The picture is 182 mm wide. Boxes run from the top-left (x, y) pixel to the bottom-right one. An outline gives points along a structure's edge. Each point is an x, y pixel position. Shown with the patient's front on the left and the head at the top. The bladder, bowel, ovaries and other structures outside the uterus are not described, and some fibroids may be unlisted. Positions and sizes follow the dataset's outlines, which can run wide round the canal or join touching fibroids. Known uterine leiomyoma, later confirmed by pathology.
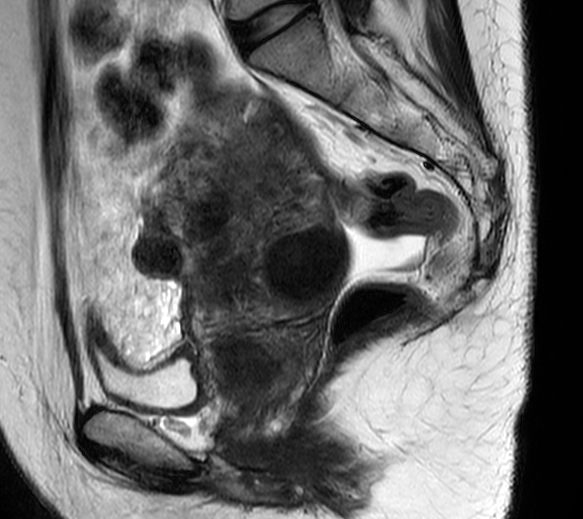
MRI of the uterus, T2-weighted sagittal section.
The slice passes through the lateral part of the uterus, away from the endometrium. At least three leiomyomas are seen. Leiomyoma 1: 2.7 x 2.3 cm. Leiomyoma 2: 1.9 x 1.4 cm, intramural. Leiomyoma 3: 1.6 x 1.3 cm, intramural/subserosal. All are hypointense to the myometrium on T2. Leiomyoma 1 is larger on neighboring slices.
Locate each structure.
The uterus is seen at outline 215,95 270,101 304,131 350,239 332,301 265,329 288,350 297,376 277,406 254,412 230,402 203,363 181,287 141,272 133,258 140,218 163,184 179,119.
Leiomyoma 1 lies at outline 315,225 325,226 336,238 341,258 338,276 307,298 288,300 267,288 260,249.
Leiomyoma 2 is seen at outline 207,199 227,200 232,211 227,227 213,238 184,240 181,224 186,207 195,201.
Leiomyoma 3 occupies outline 164,237 181,252 181,268 173,277 144,273 133,254 134,250 148,240.